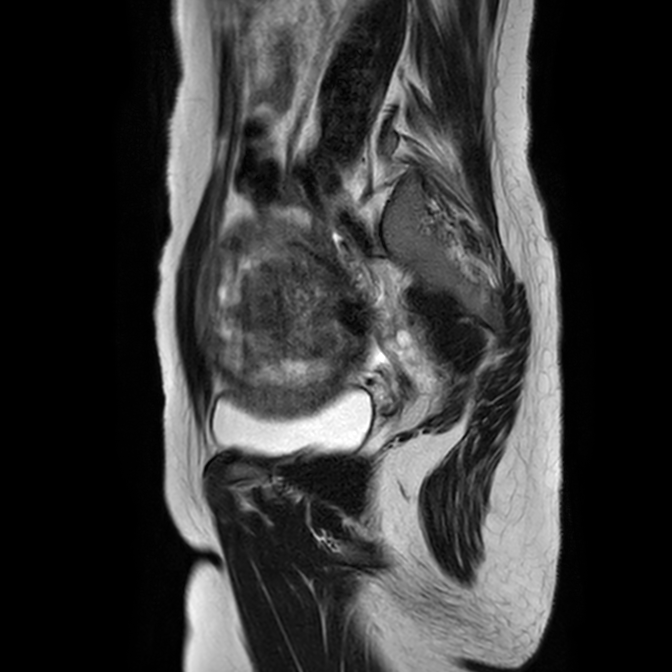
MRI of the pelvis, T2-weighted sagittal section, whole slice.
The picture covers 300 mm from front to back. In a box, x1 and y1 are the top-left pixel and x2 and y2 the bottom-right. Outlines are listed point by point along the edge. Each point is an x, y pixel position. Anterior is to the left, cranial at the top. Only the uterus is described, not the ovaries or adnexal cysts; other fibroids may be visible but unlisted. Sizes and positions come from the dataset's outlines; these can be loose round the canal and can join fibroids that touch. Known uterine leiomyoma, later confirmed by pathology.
Findings: This image runs through the lateral part of the uterus. There is a 69 x 62 mm leiomyoma. It has heterogeneous T2 signal.
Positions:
- Uterus: outline 260,215 323,237 350,267 367,307 361,363 350,378 320,398 268,399 238,388 219,373 198,330 194,288 208,251 233,220
- Leiomyoma: outline 292,243 336,269 358,303 366,305 368,323 355,349 320,377 303,383 254,383 237,377 223,360 221,280 241,260
Impression: Uterine leiomyoma, 69 x 62 mm in this plane.